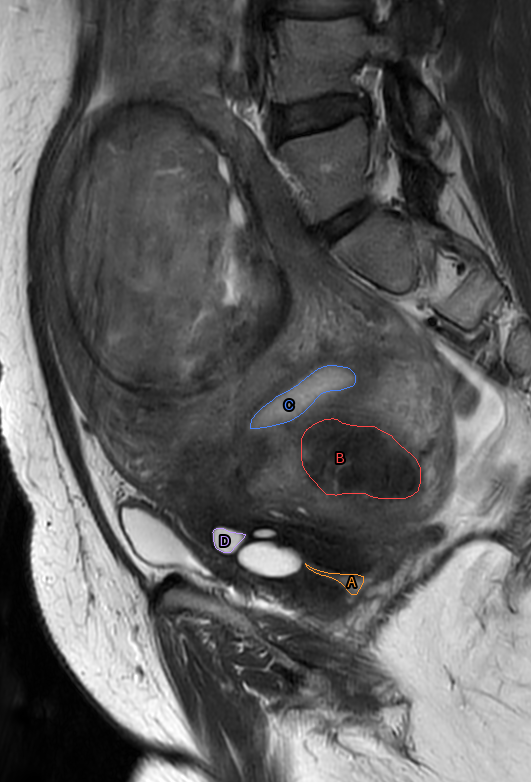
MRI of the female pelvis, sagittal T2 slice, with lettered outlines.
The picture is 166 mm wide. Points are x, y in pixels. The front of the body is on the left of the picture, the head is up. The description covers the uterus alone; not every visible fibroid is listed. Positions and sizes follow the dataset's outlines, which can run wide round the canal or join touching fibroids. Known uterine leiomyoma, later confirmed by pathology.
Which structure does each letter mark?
A: endocervical canal
B: myoma 2
C: endometrium
D: nabothian cyst
This image runs through the endometrial and endocervical canals. Two myomas are recorded on this image. Myoma 1 at (176, 285): 93 x 68 mm, intramural. Myoma 2 at (340, 458): 40 x 26 mm, in the posterior body, T2 hypointense to the myometrium. The endometrium is about 8 mm thick on this image. There are nabothian cysts, up to 20 mm.